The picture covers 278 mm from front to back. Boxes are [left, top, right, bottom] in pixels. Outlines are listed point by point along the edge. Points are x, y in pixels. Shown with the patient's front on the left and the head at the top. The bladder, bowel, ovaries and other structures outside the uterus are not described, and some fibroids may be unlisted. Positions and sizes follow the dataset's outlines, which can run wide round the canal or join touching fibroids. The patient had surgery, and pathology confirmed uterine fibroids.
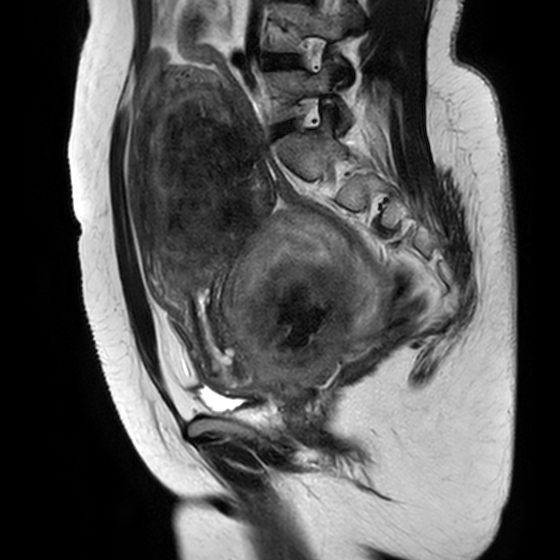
Pelvic MRI, sagittal T2 slice, whole slice.
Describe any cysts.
At least four nabothian cysts are seen, the largest 6 mm.
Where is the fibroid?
Box [147, 91, 270, 294].
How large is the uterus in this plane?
In this plane the uterus measures 161 x 73 mm, fibroids included.
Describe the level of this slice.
The plane lies along the endocervical canal and up the endometrial canal.